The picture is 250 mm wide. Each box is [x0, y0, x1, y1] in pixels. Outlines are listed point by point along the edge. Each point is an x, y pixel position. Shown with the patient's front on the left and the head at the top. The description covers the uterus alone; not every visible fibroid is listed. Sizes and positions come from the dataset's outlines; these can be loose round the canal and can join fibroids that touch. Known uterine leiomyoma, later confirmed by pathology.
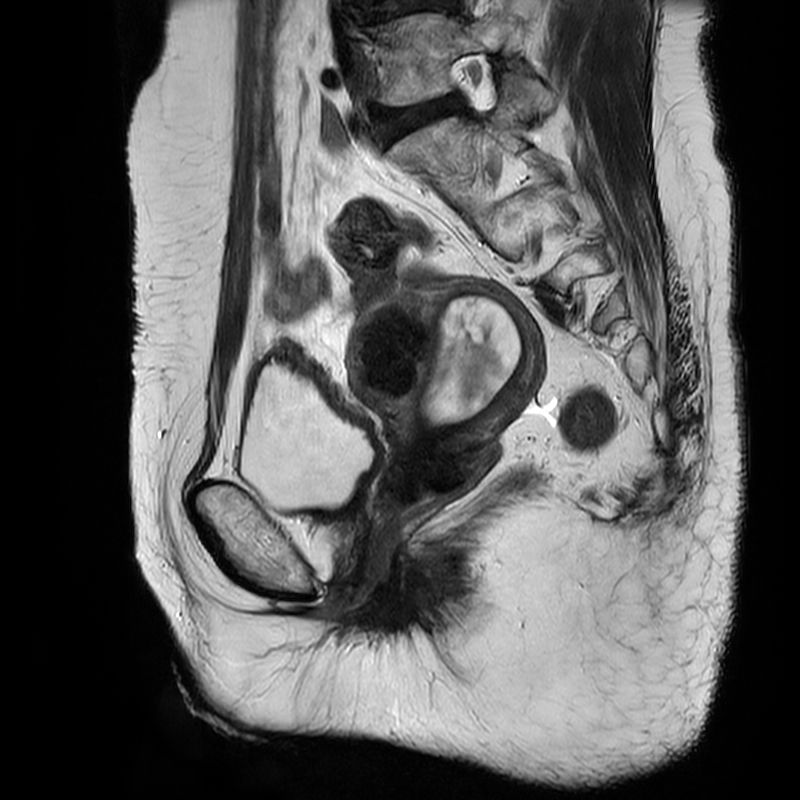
MRI of the uterus, T2-weighted sagittal image, whole slice.
The plane lies through the body of the uterus and its endometrium. A fibroid low in the anterior body, near the isthmus measures 30 x 22 mm. It is hypointense to the myometrium on T2. The endometrium is about 10 mm thick on this image.
On this image:
- Uterus: box [345, 263, 547, 502]
- Endometrium: box [419, 296, 520, 428]
- Fibroid: box [358, 304, 428, 398]